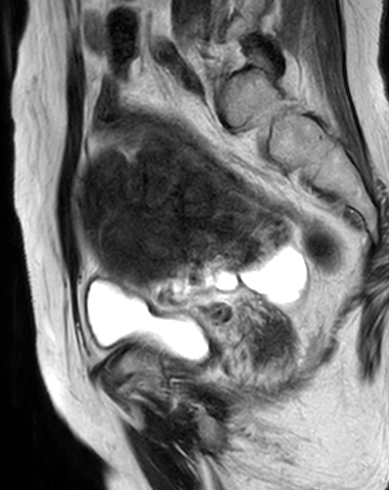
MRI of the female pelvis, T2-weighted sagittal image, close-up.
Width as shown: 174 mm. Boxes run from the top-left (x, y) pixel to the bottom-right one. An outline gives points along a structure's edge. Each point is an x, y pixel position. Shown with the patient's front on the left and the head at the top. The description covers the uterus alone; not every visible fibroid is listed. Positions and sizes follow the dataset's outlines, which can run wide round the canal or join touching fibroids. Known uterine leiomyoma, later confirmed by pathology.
The slice passes through the lateral part of the uterus, away from the endometrium. There is a 6.9 x 6.3 cm fibroid. It is hypointense to the myometrium on T2.
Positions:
- Uterus (part 1): box (77, 130) to (290, 286)
- Uterus (part 2): box (251, 318) to (288, 370)
- Fibroid: box (77, 133) to (215, 286)